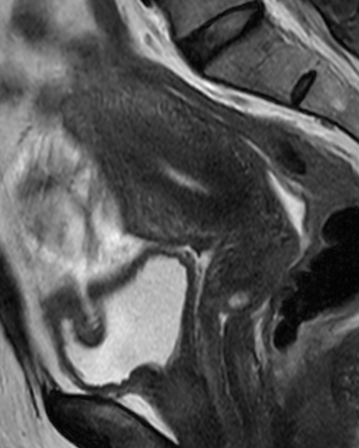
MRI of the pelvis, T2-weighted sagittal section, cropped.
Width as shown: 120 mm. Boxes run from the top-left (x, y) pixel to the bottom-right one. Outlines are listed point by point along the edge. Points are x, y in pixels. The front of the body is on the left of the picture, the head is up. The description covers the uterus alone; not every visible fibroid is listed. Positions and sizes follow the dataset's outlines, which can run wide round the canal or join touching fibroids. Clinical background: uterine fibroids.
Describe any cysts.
There is a nabothian cyst of 8 mm.
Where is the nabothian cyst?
Box (230, 291) to (250, 309).
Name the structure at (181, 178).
Endometrial canal.
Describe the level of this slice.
This image runs through the body of the uterus and its endometrium.